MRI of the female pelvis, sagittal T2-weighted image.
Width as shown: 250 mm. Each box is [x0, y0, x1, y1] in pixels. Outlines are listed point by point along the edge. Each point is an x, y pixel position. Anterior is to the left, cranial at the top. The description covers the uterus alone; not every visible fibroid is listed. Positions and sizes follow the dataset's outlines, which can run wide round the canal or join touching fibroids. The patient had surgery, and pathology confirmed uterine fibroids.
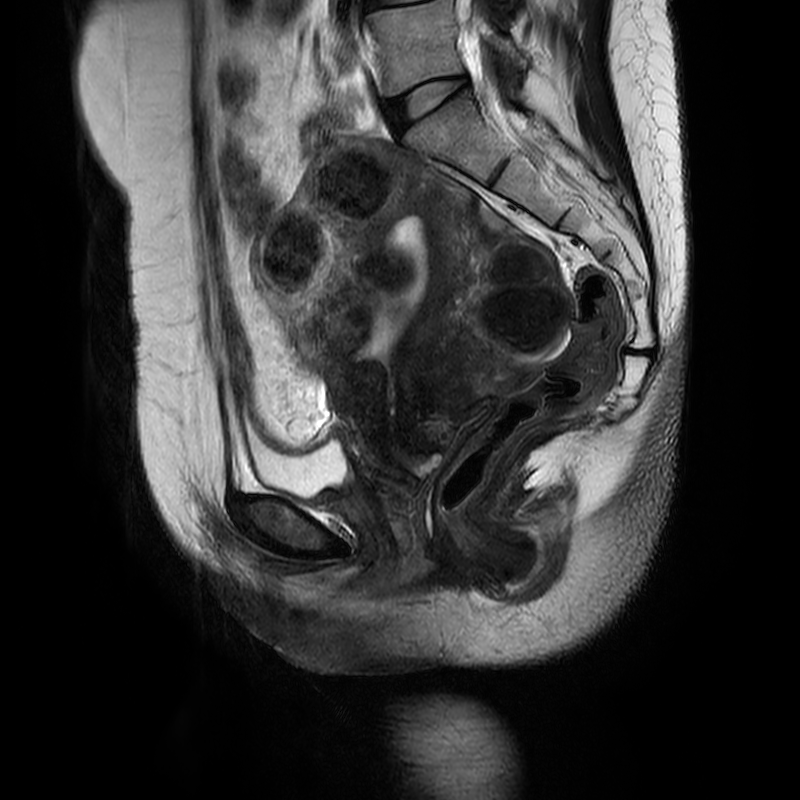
Level: along the endocervical canal and up the endometrial canal. In this plane the uterus measures 114 x 99 mm, fibroids included. At least six fibroids are seen. Fibroid 1: 27 x 21 mm, intramural, in the posterior uterine body, T2 hypointense to the myometrium. Fibroid 2: 24 x 21 mm, intramural, at the anterior fundus, T2 hypointense to the myometrium. Fibroid 3: 26 x 18 mm, intramural, in the anterior body, T2 hypointense to the myometrium. Fibroid 4: 22 x 18 mm. Fibroid 5: 21 x 15 mm, T2 hypointense to the myometrium. Fibroid 6: 19 x 13 mm, intramural, in the posterior body, T2 hypointense to the myometrium. A 10 mm nabothian cyst is seen.
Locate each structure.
The uterus lies at box [247, 137, 577, 493].
Endometrial and endocervical canal: outline 408,213 423,221 428,275 411,324 388,353 389,412 393,451 404,457 435,451 417,475 399,466 388,446 380,363 346,360 375,333 376,305 361,278 390,295 416,283 414,259 402,248 384,249 390,227.
Fibroid 1: box [481, 288, 566, 352].
Fibroid 2 occupies box [316, 152, 389, 219].
Fibroid 3 occupies box [263, 213, 323, 293].
Fibroid 4 occupies box [321, 285, 375, 353].
Fibroid 5 occupies box [353, 247, 416, 294].
Fibroid 6: box [491, 245, 550, 283].
The nabothian cyst occupies box [416, 454, 440, 476].